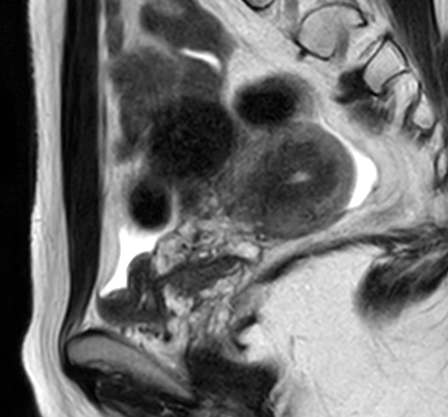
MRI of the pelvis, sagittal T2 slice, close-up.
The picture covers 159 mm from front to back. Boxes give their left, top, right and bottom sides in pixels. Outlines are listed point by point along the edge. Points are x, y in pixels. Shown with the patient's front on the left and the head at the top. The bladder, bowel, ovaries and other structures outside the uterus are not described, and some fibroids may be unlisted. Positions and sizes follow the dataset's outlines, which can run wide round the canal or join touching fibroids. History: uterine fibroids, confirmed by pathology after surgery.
The slice passes through the edge of the endometrial canal. A 3.3 x 3.0 cm subserosal myoma is seen off the anterior body. It is larger on neighboring slices. It is hypointense to the myometrium on T2.
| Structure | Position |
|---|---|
| uterus with any fibroids | box left=150, top=97, right=354, bottom=240 |
| endometrium | outline (299, 173) (307, 173) (309, 179) (300, 179) (289, 184) (281, 185) (287, 183) |
| myoma | box left=150, top=97, right=235, bottom=179 |